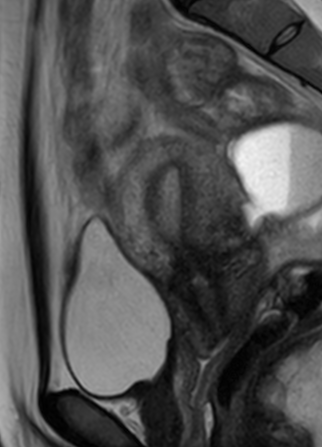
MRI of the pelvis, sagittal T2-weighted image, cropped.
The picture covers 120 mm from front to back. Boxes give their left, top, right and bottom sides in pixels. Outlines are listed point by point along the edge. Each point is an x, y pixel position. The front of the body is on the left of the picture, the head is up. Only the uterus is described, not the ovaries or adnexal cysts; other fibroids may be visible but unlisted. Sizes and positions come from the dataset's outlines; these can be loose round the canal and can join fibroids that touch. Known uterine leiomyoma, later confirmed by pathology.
The slice passes through the endometrial and endocervical canals. The uterus is 84 x 50 mm on this image. The endometrium is about 7 mm thick on this image.
The uterus with any fibroids occupies outline (155, 136) (194, 142) (222, 162) (227, 220) (255, 256) (251, 283) (224, 338) (207, 355) (188, 340) (162, 274) (126, 248) (108, 203) (131, 154).
The endometrial canal is seen at outline (171, 168) (178, 171) (180, 239) (184, 250) (167, 238) (159, 223) (160, 182).
The endocervical canal is seen at outline (198, 274) (211, 292) (214, 315) (223, 338) (222, 340) (214, 331) (214, 326) (200, 303) (199, 292) (194, 282) (194, 278).